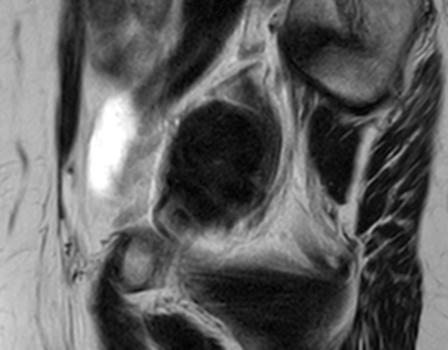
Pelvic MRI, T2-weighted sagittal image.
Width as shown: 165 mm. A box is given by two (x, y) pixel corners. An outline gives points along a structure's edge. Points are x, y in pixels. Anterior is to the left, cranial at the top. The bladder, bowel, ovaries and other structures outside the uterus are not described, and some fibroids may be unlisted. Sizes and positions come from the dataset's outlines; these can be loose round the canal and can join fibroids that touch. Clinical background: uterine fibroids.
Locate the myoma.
Box (154, 102)-(280, 235).
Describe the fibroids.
A 5.8 x 4.4 cm myoma is seen. It is T2 hypointense to the myometrium.
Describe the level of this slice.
The slice passes through fibroid tissue at the edge of the uterus.